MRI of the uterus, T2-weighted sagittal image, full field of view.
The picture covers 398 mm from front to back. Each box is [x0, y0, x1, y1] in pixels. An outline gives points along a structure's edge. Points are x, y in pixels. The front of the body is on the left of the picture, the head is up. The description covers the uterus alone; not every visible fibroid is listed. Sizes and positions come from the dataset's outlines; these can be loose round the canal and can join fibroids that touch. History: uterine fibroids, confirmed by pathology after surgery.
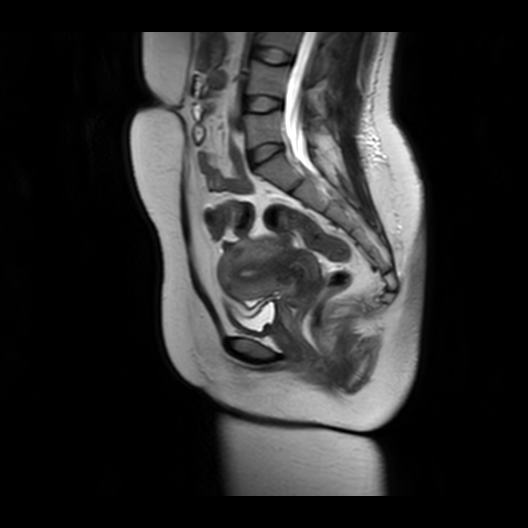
The plane lies through the body of the uterus and its endometrium. At least three myomas are seen. Myoma 1: 12 x 7 mm, intramural, low in the anterior body, near the isthmus, T2 hypointense to the myometrium. Myoma 2: 11 x 6 mm, intramural, in the posterior fundus. Myoma 3: 6 x 4 mm, intramural, at the anterior fundus.
[{"name": "uterus", "at": "outline 284,232 289,233 291,246 312,254 320,268 320,284 311,300 305,305 293,306 276,288 263,296 242,301 227,293 217,274 217,263 224,251 241,239 254,241 262,236"}, {"name": "endocervical canal", "at": "outline 294,262 300,262 307,268 309,274 309,280 303,280 304,270 299,264 295,264 291,267 289,267 291,263"}, {"name": "endometrium", "at": "box [241, 270, 258, 275]"}, {"name": "myoma 1", "at": "box [277, 276, 292, 284]"}, {"name": "myoma 2", "at": "box [233, 246, 244, 257]"}, {"name": "myoma 3", "at": "box [227, 284, 230, 290]"}]